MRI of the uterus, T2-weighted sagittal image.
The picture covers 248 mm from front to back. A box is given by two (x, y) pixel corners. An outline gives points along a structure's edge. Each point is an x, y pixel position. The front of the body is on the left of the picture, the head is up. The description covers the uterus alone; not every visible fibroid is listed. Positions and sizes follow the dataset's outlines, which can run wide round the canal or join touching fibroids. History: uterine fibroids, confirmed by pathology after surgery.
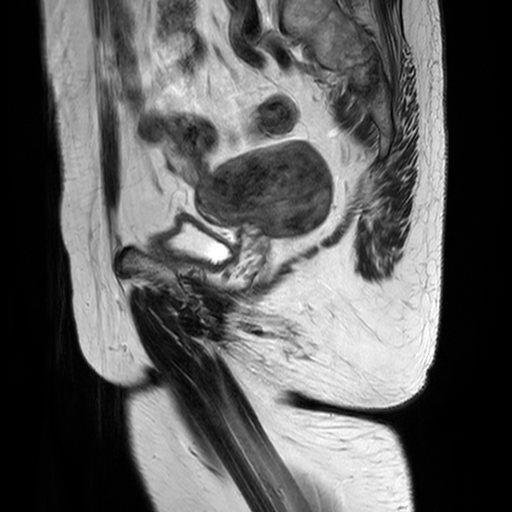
This image runs through a fibroid, away from the endometrium. There is a 68 x 49 mm fibroid.